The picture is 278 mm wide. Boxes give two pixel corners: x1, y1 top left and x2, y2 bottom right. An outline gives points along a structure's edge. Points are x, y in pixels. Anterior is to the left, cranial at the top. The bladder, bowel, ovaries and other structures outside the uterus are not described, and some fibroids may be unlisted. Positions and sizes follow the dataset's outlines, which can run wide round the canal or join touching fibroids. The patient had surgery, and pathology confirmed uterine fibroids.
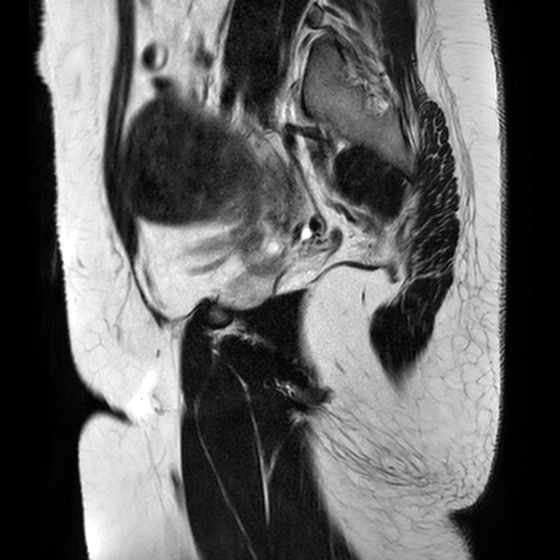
Pelvic MRI, T2-weighted sagittal section, full field of view.
Findings: This image runs through the lateral part of the uterus. A 6.8 x 5.7 cm leiomyoma is seen. It is hypointense to the myometrium on T2.
Impression: Uterine leiomyoma, 6.8 x 5.7 cm in this plane.